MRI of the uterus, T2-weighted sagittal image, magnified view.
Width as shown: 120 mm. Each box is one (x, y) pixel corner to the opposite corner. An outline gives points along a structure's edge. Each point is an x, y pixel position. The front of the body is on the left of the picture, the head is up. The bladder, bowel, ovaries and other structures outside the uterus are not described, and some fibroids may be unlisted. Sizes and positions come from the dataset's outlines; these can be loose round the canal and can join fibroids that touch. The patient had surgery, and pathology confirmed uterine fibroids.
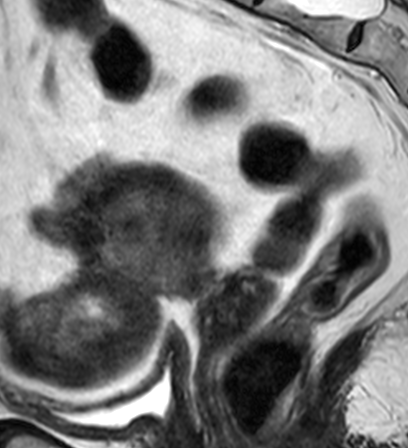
This image runs through the myometrium, with the endometrium out of plane. There is an 11 x 8 mm intramural fibroid. It is T2 hypointense to the myometrium.
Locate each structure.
Uterus with any fibroids: box (96, 189) to (267, 342).
The fibroid is seen at box (180, 217) to (210, 249).